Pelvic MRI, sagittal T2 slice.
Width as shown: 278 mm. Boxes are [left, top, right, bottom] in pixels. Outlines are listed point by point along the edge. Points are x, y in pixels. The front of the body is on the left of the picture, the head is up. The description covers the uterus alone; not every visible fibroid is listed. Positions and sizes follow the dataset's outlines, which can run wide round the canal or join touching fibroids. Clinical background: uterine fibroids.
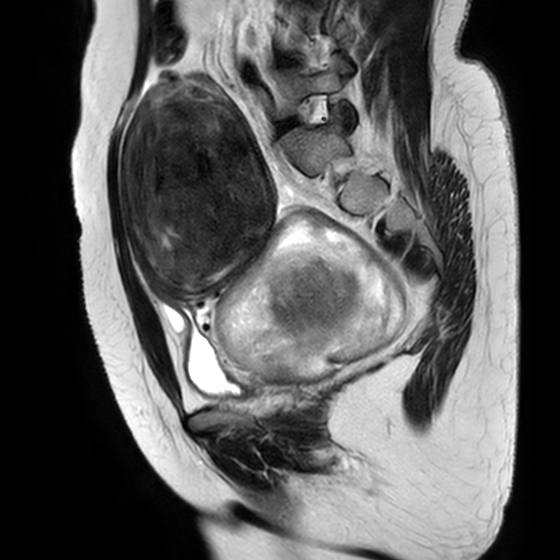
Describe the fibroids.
A 9.6 x 7.2 cm intramural/subserosal fibroid is seen. It bulges the serosal contour. On T2 it is hypointense relative to the myometrium.
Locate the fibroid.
Box [127, 102, 274, 293].
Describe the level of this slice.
This image runs through the lateral part of the uterus, away from the endometrium.